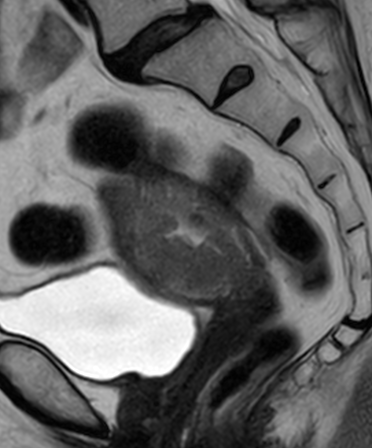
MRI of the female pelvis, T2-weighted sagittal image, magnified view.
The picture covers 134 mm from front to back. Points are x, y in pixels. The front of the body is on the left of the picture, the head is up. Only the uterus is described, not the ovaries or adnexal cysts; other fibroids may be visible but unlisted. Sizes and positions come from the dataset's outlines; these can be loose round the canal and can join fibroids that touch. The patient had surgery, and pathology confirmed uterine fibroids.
The plane lies through the uterine canal. A 6 x 5 mm fibroid is seen at (195, 220).